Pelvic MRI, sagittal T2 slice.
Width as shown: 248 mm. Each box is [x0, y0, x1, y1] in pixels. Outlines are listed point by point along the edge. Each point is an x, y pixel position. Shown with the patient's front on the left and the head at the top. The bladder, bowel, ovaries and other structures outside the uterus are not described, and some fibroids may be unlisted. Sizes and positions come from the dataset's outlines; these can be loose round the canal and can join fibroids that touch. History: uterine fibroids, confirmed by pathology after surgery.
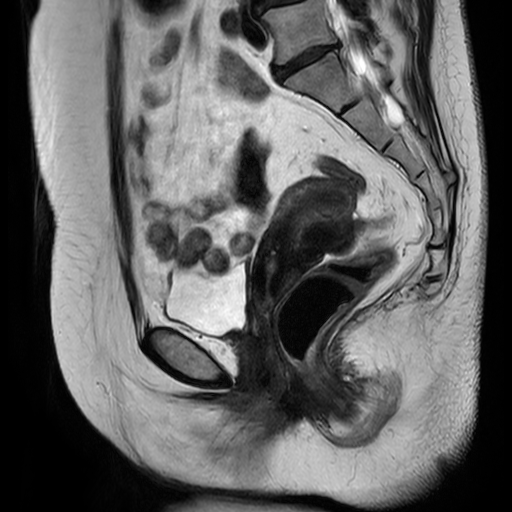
The plane lies through the endocervical canal, with the endometrium out of plane. There is a 3.1 x 2.0 cm fibroid. It is hypointense to the myometrium on T2.
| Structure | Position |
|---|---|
| uterus with any fibroids | box [253, 176, 355, 312] |
| endocervical canal | outline 270,252 273,252 276,256 274,269 269,280 269,293 272,297 272,303 268,308 261,311 266,298 266,271 268,268 266,265 266,258 |
| fibroid | box [291, 223, 351, 268] |